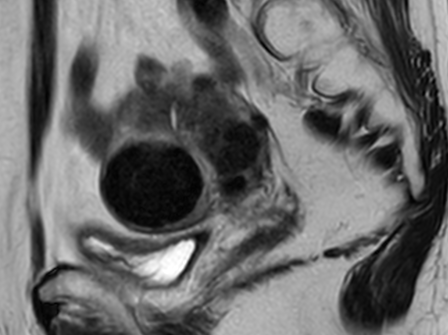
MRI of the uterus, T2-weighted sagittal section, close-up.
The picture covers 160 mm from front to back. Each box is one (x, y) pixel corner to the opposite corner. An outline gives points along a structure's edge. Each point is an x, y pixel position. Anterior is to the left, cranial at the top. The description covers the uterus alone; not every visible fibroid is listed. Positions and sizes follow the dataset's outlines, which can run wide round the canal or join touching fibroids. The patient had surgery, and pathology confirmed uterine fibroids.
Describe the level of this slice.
Level: through the edge of the endometrial canal.
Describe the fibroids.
Five fibroids are recorded on this image. Fibroid 1 at (153, 184): 37 x 31 mm, intramural/subserosal, in the anterior uterine body, T2 hypointense to the myometrium. Fibroid 2 at (242, 152): 21 x 15 mm, intramural, in the posterior body just above the isthmus, T2 hypointense to the myometrium. Fibroid 3 at (231, 186): 10 x 7 mm, intramural. Fibroid 4 at (203, 82): 7 x 5 mm, intramural/subserosal, in the posterior fundus. Fibroid 5 at (259, 120): 6 x 5 mm, intramural/subserosal, in the posterior body just above the isthmus. Fibroid 1 bulges the serosal contour.
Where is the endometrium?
Box (171, 100) to (175, 128).